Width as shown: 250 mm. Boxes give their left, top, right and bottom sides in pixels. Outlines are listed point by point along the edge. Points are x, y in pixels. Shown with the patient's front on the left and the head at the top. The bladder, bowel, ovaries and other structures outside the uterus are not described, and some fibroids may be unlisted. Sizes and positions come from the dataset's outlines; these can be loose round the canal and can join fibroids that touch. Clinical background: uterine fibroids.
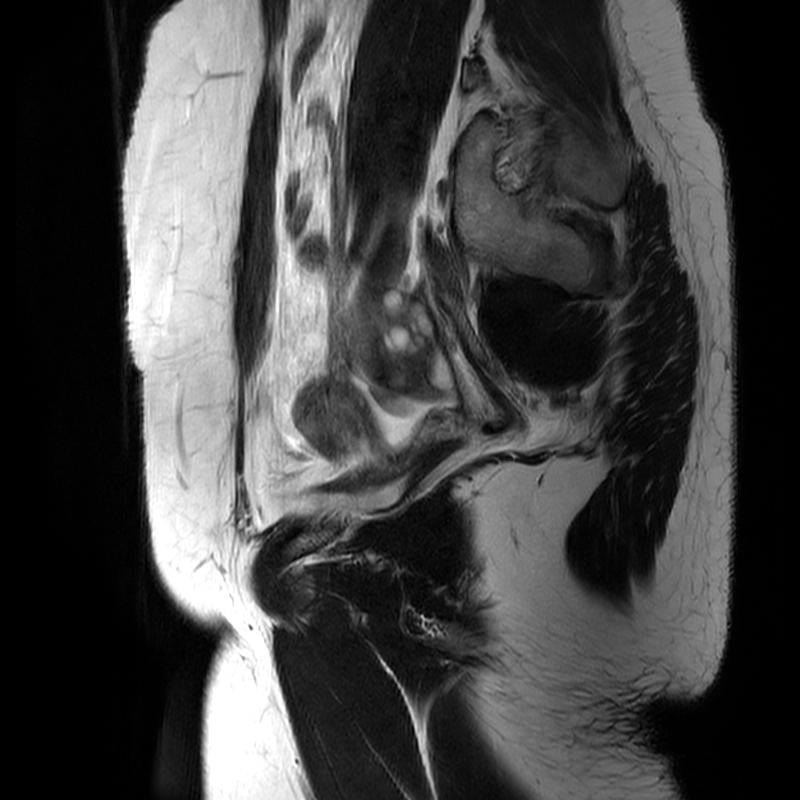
MRI of the female pelvis, T2-weighted sagittal image, full field of view.
The plane lies through the lateral part of the uterus, away from the endometrium.
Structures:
- Whole uterus: box left=293, top=376, right=380, bottom=461